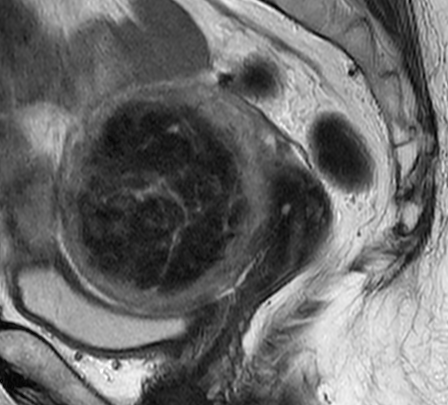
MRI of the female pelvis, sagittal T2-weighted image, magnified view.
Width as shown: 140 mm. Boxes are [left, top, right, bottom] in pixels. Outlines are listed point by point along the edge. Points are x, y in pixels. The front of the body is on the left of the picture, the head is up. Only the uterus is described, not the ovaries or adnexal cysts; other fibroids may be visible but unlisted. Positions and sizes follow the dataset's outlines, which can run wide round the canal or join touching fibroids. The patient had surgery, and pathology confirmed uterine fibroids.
Level: through the uterine canal. A fibroid measures 6.2 x 5.6 cm. It is T2 hypointense to the myometrium. There is a nabothian cyst of 4 mm.